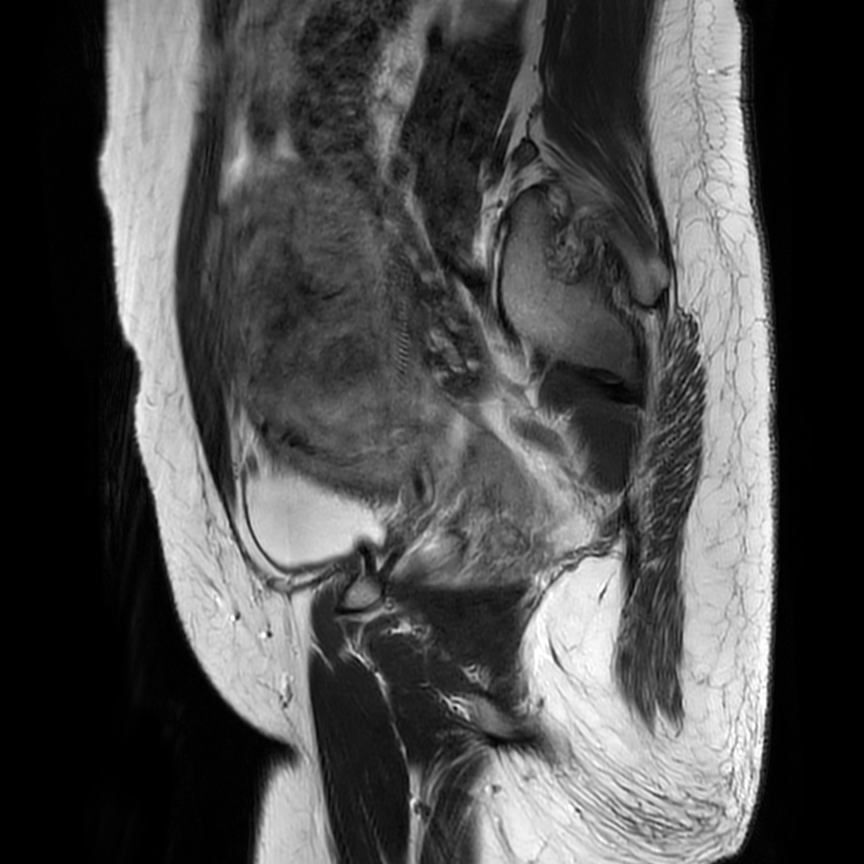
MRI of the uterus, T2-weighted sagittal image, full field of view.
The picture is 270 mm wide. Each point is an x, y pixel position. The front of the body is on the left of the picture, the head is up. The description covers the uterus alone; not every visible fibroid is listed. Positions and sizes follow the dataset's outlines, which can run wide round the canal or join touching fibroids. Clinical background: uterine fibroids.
The plane lies through the lateral part of the uterus. A 60 x 35 mm fibroid is seen.
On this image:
- Myometrium: (395, 431)
- Fibroid: (298, 332)